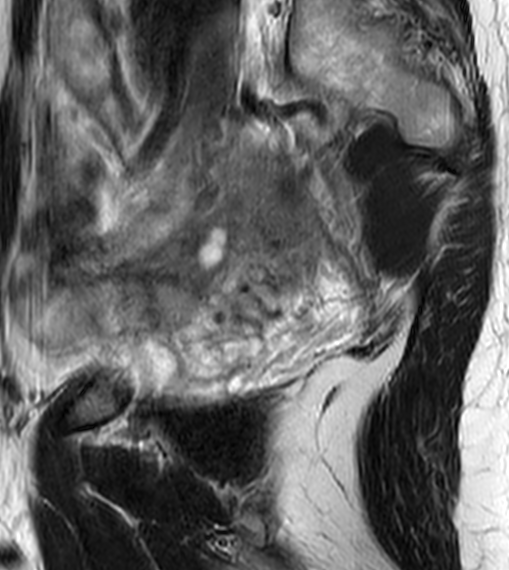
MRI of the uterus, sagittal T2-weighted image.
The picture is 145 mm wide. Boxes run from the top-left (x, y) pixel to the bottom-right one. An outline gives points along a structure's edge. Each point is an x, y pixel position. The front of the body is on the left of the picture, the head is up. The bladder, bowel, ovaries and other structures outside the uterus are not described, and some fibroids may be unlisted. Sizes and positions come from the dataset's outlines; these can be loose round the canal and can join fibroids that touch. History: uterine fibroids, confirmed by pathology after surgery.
This image runs through the lateral part of the uterus, away from the endometrium.
[{"name": "uterus", "at": "box (223, 135) to (321, 255)"}]